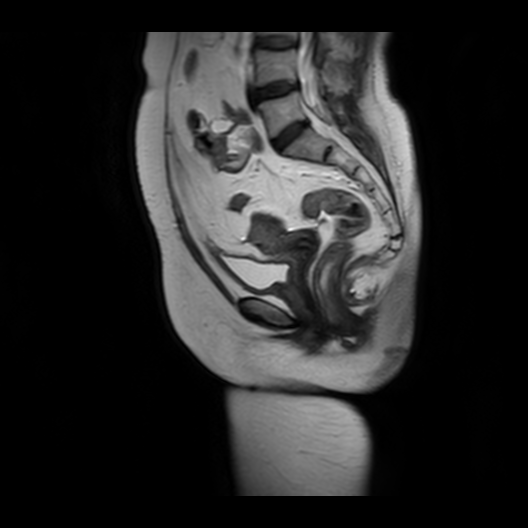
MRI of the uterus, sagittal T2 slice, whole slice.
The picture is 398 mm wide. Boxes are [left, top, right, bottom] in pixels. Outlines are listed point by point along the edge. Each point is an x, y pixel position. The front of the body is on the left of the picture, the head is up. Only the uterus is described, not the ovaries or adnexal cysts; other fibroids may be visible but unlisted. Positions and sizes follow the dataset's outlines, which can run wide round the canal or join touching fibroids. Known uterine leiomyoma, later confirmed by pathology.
Level: through the endocervical canal, with the endometrium out of plane. An intramural fibroid measures 12 x 11 mm.
The uterus occupies outline 253,214 264,214 279,219 286,233 314,232 315,246 311,254 304,259 298,259 288,251 262,252 247,239.
The endocervical canal occupies outline 301,242 306,242 310,245 312,245 313,248 307,245 301,245 298,244.
The fibroid lies at outline 257,226 261,227 264,231 264,238 260,241 253,240 251,237 252,231.